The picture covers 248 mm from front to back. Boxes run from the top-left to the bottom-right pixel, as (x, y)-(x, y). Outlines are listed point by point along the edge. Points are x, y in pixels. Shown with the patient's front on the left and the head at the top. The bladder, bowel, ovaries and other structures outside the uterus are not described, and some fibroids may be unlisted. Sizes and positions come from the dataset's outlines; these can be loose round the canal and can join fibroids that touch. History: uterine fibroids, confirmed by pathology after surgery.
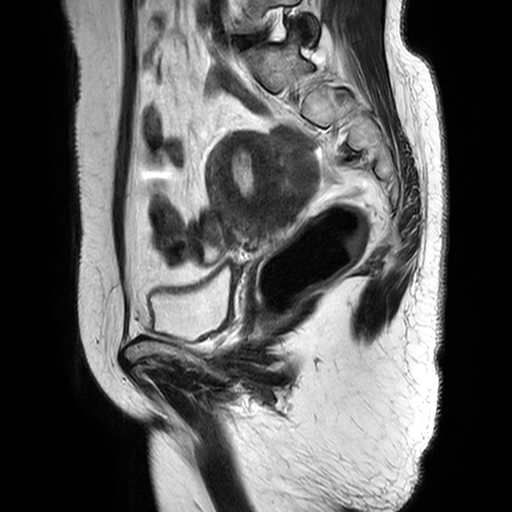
Pelvic MRI, sagittal T2-weighted image, full field of view.
The plane lies through the body of the uterus and its endometrium. An intramural/subserosal myoma in the posterior uterine body at (302, 169) measures 2.2 x 1.9 cm. The endometrium is about 9 mm thick on this image.